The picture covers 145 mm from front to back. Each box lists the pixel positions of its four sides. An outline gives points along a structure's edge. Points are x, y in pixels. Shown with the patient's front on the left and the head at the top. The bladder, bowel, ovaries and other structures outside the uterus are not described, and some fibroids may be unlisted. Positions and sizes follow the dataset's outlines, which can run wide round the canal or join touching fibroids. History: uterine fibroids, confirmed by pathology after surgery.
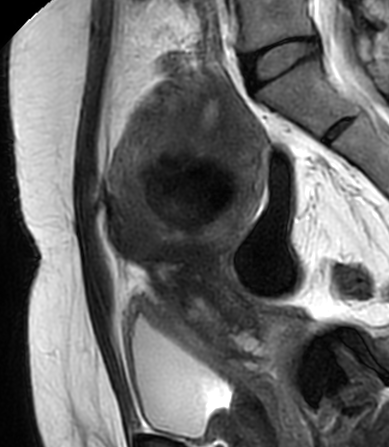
MRI of the uterus, sagittal T2 slice, magnified view.
Level: through the body of the uterus and its endometrium. An intramural fibroid measures 39 x 31 mm. It is T2 hypointense to the myometrium. There are nabothian cysts, up to 13 mm.